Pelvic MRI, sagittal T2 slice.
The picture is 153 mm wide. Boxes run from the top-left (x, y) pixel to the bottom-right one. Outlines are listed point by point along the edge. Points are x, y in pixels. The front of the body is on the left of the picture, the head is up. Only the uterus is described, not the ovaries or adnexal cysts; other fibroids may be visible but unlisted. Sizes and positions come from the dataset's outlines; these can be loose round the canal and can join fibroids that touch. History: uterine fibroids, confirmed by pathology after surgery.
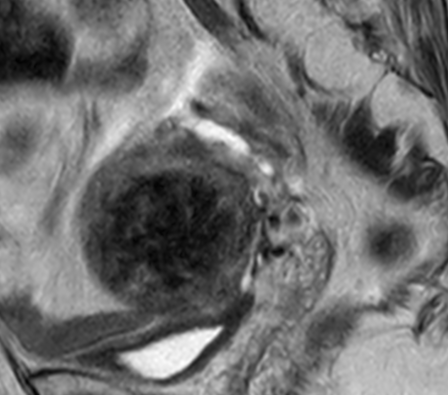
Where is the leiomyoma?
Box (83, 173) to (236, 306).
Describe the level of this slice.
The plane lies through the lateral part of the uterus, away from the endometrium.
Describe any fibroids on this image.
A 5.4 x 4.7 cm leiomyoma is seen. It is T2 hypointense to the myometrium.